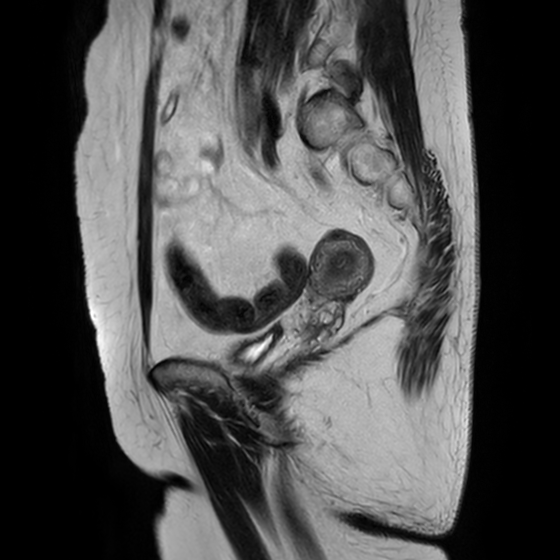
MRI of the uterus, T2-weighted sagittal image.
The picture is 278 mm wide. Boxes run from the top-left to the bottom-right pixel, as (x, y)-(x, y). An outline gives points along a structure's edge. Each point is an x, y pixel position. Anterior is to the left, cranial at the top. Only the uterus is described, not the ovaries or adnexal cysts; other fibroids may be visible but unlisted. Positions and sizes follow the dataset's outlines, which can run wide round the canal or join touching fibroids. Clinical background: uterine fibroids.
The slice passes through the myometrium, at the margin of the endometrial canal. A leiomyoma at the anterior fundus measures 8 x 5 mm.
On this image:
- Whole uterus: outline (334, 228) (359, 236) (372, 256) (372, 278) (353, 299) (317, 295) (310, 286) (315, 245)
- Endometrial canal: outline (344, 260) (344, 263) (342, 265) (342, 266) (341, 266) (340, 267) (338, 267) (337, 266) (337, 265) (339, 265) (340, 264) (341, 264) (342, 263) (342, 262)
- Leiomyoma: box (329, 230)-(344, 238)